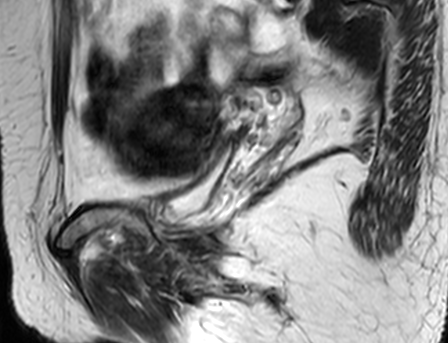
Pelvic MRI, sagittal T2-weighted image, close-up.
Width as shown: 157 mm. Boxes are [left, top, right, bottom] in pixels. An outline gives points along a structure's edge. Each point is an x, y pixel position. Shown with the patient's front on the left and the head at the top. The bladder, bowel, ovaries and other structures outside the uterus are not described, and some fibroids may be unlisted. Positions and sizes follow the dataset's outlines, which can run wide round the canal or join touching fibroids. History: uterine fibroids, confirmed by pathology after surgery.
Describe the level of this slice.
Level: through the lateral part of the uterus.
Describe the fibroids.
A 12 x 7 mm fibroid is seen at (98, 114). It is T2 hypointense to the myometrium.
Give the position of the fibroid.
Box [89, 101, 107, 133].